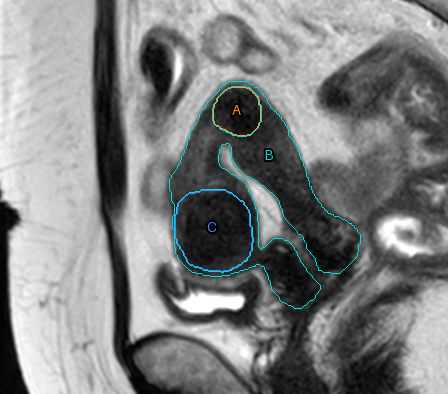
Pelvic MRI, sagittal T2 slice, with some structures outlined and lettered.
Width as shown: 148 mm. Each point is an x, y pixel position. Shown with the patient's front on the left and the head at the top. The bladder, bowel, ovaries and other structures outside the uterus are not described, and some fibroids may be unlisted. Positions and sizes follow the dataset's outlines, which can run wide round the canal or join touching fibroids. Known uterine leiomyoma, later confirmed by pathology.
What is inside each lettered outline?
A: leiomyoma 2
B: myometrium and cervical stroma
C: leiomyoma 1
The slice passes along the endocervical canal and up the endometrial canal. The uterus is anteverted. At least two leiomyomas are seen. Leiomyoma 1 at (213, 229): 30 x 27 mm, intramural/subserosal, low in the anterior body, near the isthmus. Leiomyoma 2 at (237, 110): 17 x 17 mm, in the fundus. Both are hypointense to the myometrium on T2.